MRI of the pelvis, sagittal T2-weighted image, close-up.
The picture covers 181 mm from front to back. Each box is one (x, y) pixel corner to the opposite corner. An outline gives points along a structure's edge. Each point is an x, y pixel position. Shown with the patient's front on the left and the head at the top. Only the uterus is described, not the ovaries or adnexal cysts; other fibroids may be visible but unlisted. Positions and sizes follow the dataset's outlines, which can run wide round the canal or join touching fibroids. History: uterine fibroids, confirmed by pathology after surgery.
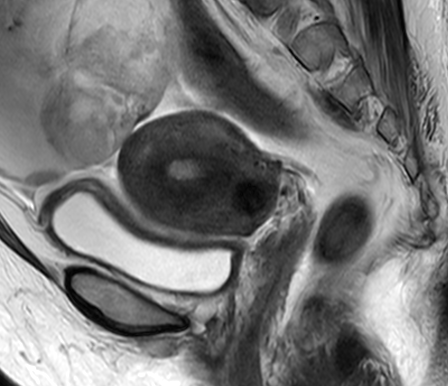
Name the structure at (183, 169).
Endometrium.
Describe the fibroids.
A myoma at (248, 195) measures 1.5 x 1.4 cm. This slice cuts it off-center. On T2 it is hypointense relative to the myometrium.
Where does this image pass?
The slice passes through the endometrial canal.
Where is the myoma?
Box (231, 178) to (265, 211).